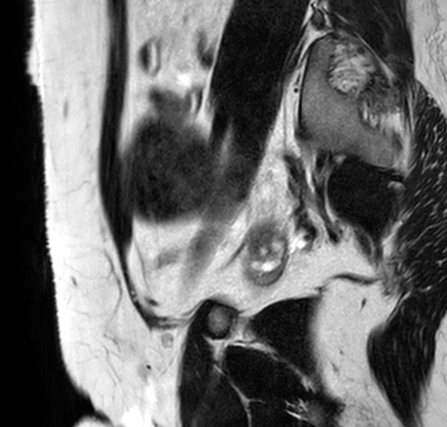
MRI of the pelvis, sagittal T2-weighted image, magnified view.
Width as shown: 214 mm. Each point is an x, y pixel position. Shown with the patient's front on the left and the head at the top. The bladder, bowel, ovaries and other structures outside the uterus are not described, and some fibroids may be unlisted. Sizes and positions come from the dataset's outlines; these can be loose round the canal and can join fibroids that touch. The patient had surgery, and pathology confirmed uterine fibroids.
This image runs through the lateral part of the uterus. There is a 4.8 x 4.0 cm fibroid. On T2 it is hypointense relative to the myometrium.
The myometrium lies at (186, 135).
Fibroid: (166, 184).